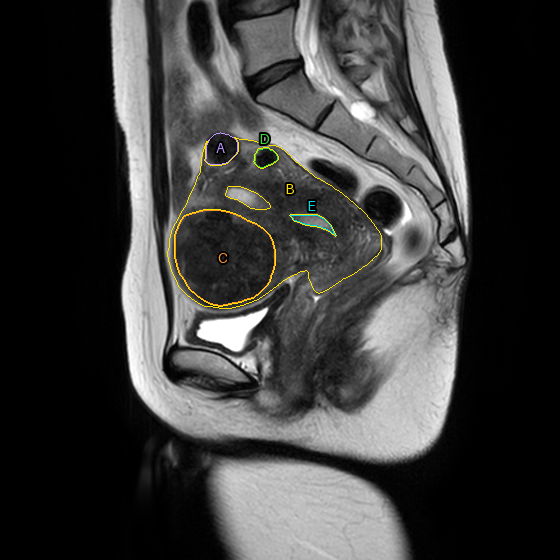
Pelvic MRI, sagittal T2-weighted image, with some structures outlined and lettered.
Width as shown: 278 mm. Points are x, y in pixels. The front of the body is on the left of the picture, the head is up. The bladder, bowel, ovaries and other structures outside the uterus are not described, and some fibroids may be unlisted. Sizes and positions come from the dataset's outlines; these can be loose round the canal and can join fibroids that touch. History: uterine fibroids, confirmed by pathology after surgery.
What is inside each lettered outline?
A: fibroid 2
B: myometrium
C: fibroid 1
D: fibroid 3
E: endometrial and endocervical canal
This image runs through the body of the uterus and its endometrium. Three fibroids are recorded on this image. Fibroid 1 at (223, 258): 54 x 47 mm, intramural/subserosal, in the anterior uterine body. Fibroid 2 at (221, 148): 19 x 16 mm, intramural/subserosal, in the posterior fundus. Fibroid 3 at (264, 157): 12 x 10 mm, intramural, in the posterior uterine body. All are T2 hypointense to the myometrium. Fibroid 1 lies mostly within the myometrium and has a subserosal part.